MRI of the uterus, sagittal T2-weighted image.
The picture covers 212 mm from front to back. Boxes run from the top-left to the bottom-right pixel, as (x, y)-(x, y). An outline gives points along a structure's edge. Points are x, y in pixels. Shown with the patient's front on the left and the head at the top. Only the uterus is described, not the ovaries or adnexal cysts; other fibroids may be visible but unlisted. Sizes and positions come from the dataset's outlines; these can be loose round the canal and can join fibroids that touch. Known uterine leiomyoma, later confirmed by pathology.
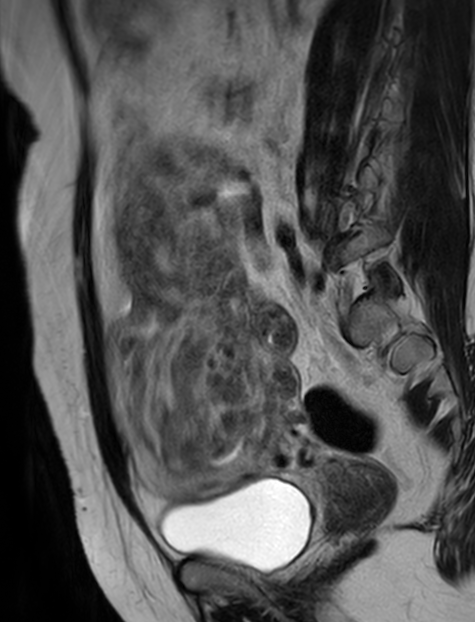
Level: through the lateral part of the uterus, away from the endometrium. A leiomyoma measures 16.2 x 8.6 cm. It is heterogeneous on T2, with areas of lower and higher signal.
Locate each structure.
The whole uterus lies at outline (327, 459) (371, 464) (391, 477) (396, 499) (378, 522) (335, 536) (327, 530) (324, 512) (327, 494) (317, 474) (320, 463).
The leiomyoma is seen at box (106, 135)-(304, 496).